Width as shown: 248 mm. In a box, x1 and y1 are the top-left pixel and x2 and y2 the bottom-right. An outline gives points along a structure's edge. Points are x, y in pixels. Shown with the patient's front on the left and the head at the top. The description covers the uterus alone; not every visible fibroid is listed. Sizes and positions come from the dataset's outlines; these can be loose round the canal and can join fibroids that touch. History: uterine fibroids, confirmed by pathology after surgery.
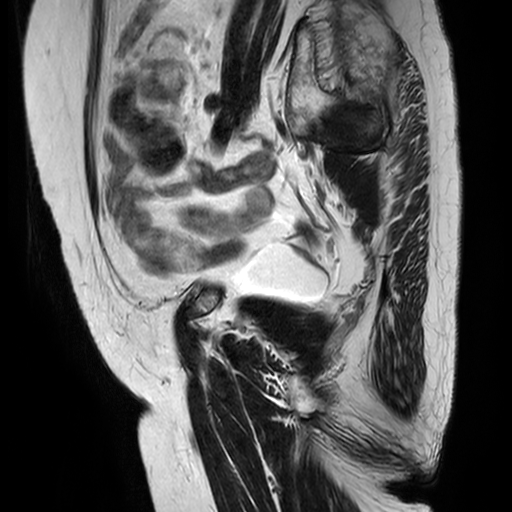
Pelvic MRI, sagittal T2 slice.
This image runs through fibroid tissue at the edge of the uterus. A myoma measures 1.3 x 0.7 cm.
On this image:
- Myoma: box x1=295 y1=220 x2=317 y2=242